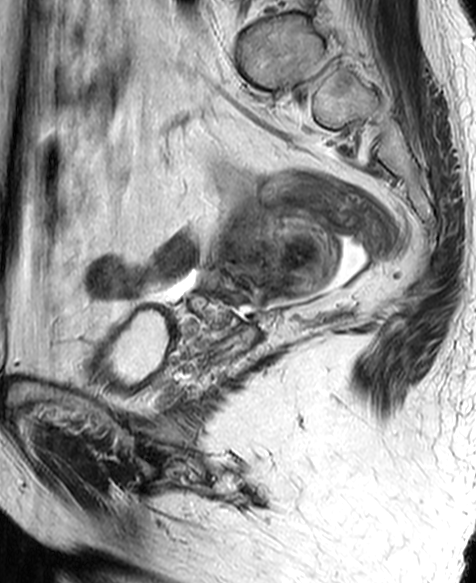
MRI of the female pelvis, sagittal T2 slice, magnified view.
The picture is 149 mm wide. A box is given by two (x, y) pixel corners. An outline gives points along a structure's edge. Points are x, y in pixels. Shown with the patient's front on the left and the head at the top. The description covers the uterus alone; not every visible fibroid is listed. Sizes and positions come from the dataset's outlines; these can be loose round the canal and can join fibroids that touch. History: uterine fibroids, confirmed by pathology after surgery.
The plane lies through the lateral part of the uterus, away from the endometrium.
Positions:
- Uterus: outline (252, 207) (286, 208) (316, 220) (336, 248) (332, 279) (309, 294) (256, 305) (200, 293) (214, 236) (233, 213)